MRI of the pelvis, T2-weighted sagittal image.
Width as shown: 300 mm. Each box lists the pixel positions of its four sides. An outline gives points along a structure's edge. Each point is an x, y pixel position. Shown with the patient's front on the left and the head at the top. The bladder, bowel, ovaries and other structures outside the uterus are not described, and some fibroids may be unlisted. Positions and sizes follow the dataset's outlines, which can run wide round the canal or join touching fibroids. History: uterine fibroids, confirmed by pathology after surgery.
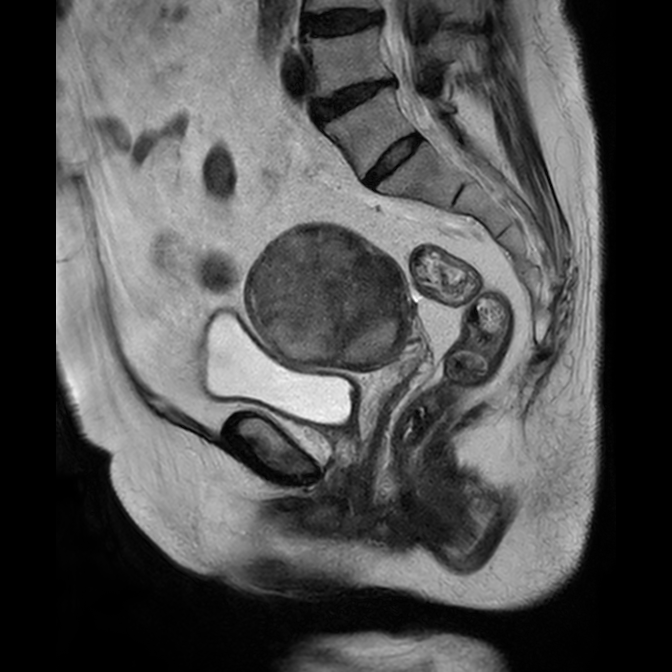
The slice passes through the lateral part of the uterus. There is a 70 x 62 mm intramural/subserosal fibroid. It is T2 isointense to the myometrium.
Uterus with any fibroids: box left=243, top=219, right=413, bottom=370.
The fibroid lies at box left=250, top=232, right=402, bottom=366.